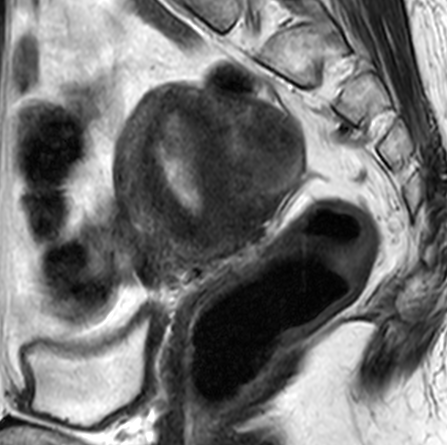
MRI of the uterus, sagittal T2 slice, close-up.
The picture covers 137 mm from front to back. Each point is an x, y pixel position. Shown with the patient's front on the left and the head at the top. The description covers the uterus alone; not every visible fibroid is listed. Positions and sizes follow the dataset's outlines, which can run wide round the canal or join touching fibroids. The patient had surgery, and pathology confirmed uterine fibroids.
Level: through the endometrial canal. An intramural/subserosal fibroid in the posterior body at (268, 155) measures 2.8 x 2.4 cm. The distance from it to the endometrium is 10 mm. Endometrial thickness is about 8 mm here.